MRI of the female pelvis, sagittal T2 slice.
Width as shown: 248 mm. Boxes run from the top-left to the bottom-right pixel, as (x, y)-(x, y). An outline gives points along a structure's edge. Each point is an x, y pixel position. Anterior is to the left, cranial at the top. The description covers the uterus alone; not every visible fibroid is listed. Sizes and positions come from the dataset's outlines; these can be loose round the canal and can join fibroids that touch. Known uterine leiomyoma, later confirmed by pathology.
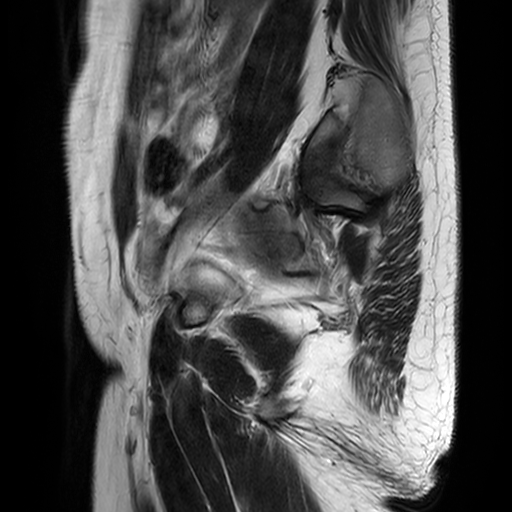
This image runs through fibroid tissue at the edge of the uterus. There is a 3.2 x 2.2 cm leiomyoma.
The leiomyoma lies at outline (254, 207) (274, 212) (291, 233) (297, 249) (289, 259) (276, 263) (264, 263) (246, 245) (241, 232) (240, 219) (248, 209).